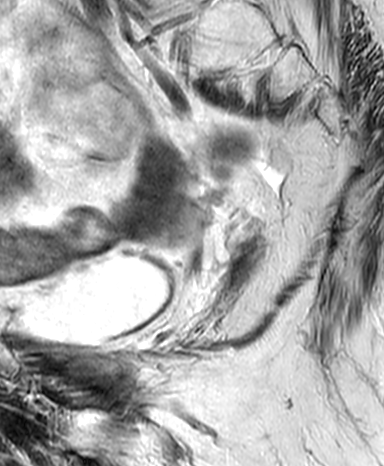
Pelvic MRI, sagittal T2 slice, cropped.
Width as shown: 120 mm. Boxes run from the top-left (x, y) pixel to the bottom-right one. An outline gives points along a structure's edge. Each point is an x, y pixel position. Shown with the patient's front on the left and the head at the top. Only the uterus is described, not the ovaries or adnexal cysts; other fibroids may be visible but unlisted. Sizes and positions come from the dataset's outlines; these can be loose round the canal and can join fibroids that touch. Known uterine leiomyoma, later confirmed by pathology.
Findings: The slice passes through a fibroid, away from the endometrium. A 1.8 x 1.5 cm leiomyoma is seen at (233, 152).
Impression: Uterine leiomyoma, 1.8 x 1.5 cm in this plane.